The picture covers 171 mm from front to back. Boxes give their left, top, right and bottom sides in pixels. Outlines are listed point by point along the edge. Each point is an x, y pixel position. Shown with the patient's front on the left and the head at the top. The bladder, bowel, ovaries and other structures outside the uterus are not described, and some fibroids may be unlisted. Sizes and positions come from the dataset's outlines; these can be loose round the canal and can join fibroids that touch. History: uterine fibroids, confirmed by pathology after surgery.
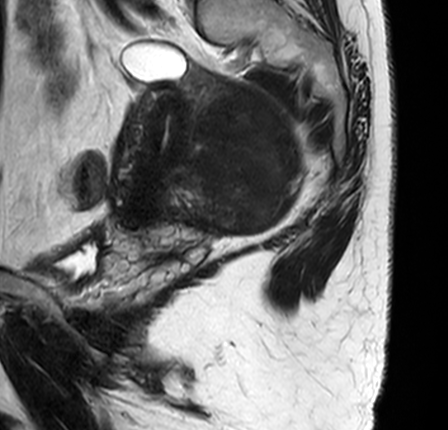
MRI of the pelvis, T2-weighted sagittal section, magnified view.
Findings: The plane lies through the edge of the endometrial canal. A myoma in the posterior uterine body measures 5.8 x 4.5 cm.
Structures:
- Whole uterus: box left=110, top=81, right=297, bottom=236
- Endometrium: outline (169, 114) (169, 118) (168, 119) (168, 136) (166, 137) (166, 143) (160, 151) (164, 146) (164, 135) (165, 133) (165, 126) (166, 124) (166, 119)
- Myoma: box left=180, top=86, right=297, bottom=236
Impression: Uterine myoma, 5.8 x 4.5 cm in this plane.